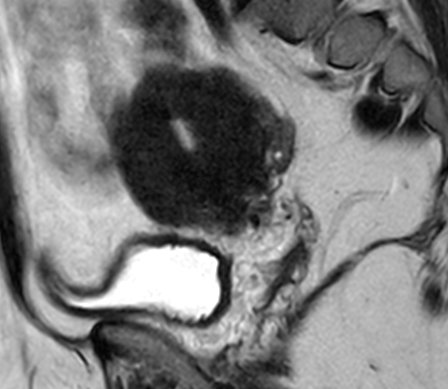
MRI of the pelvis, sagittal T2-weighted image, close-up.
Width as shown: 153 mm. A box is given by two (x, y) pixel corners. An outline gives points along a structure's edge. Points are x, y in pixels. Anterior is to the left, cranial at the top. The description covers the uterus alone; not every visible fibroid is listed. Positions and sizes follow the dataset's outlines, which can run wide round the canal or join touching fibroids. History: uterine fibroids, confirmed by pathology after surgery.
This image runs through the body of the uterus and its endometrium.
[{"name": "uterus", "at": "outline (166, 66) (236, 74) (256, 101) (271, 199) (256, 227) (227, 234) (205, 226) (163, 226) (122, 185) (108, 135) (144, 76)"}, {"name": "endometrium", "at": "box (170, 118)-(192, 149)"}]